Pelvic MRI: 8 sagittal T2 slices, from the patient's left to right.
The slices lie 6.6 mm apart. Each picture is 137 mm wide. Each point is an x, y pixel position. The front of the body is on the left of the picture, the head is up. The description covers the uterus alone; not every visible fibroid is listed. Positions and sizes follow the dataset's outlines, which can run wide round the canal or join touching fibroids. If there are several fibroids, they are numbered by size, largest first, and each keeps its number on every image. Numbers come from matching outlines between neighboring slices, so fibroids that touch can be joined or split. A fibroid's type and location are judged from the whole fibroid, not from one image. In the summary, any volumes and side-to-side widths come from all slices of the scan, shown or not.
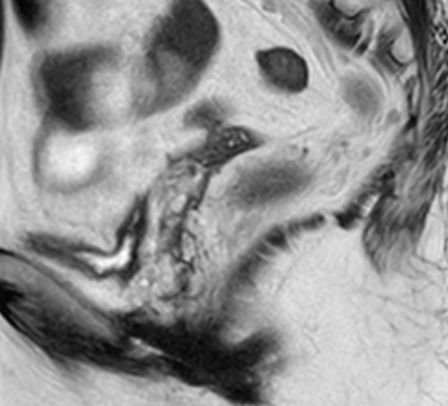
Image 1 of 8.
The slice passes through the left lateral part of the uterus, away from the endometrium.
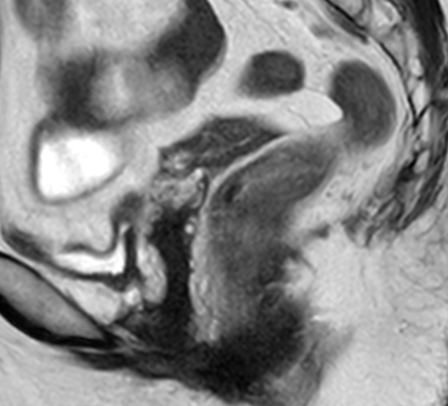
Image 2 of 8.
Level: through the left lateral part of the uterus.
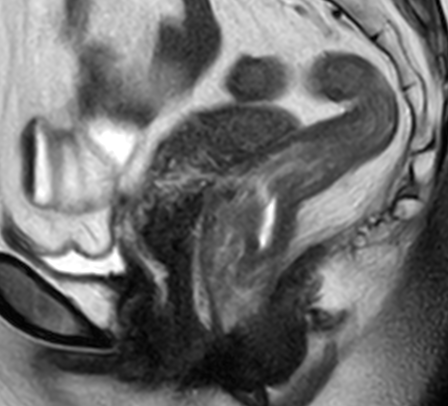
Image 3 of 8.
The plane lies through the left lateral part of the uterus.
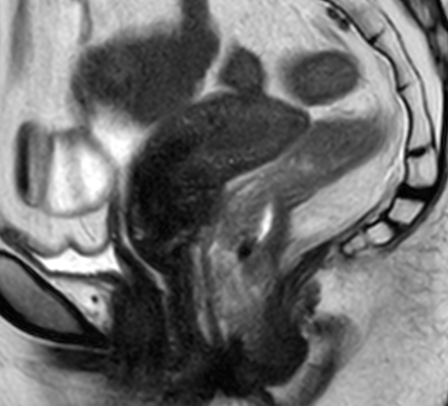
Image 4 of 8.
The slice passes through the myometrium beside the endometrial canal.
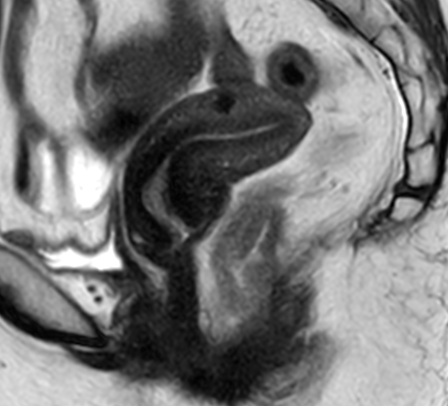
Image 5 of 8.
The plane lies through the endometrial and endocervical canals. There is a 7 x 6 mm intramural fibroid in the anterior uterine body at (223, 102).
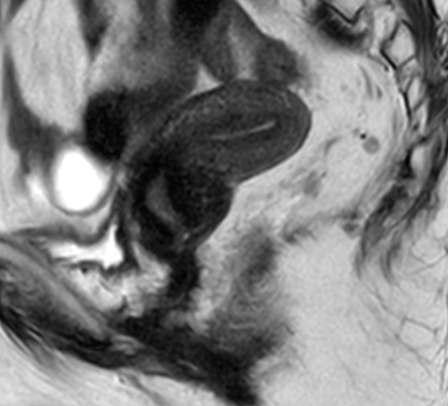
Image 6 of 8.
The slice passes along the endocervical canal and up the endometrial canal. In this plane the uterus measures 6.7 x 3.5 cm.
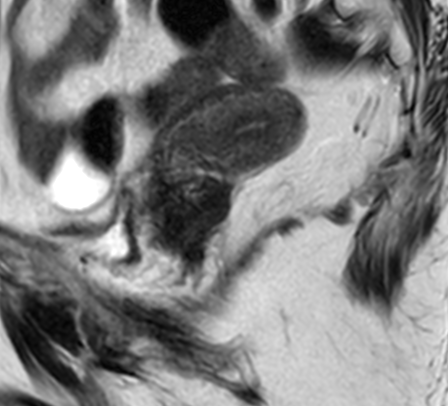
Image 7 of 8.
The slice passes through the edge of the endometrial canal.
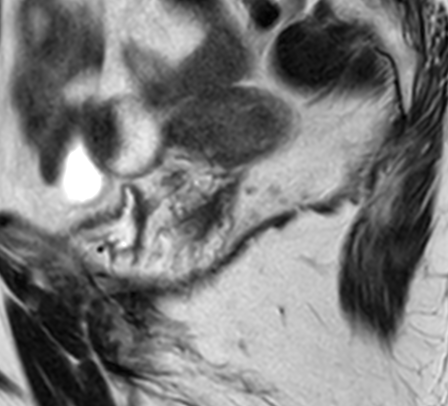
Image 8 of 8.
This image runs through the right lateral part of the uterus, away from the endometrium.
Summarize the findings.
The uterus is retroverted. With any fibroids the uterus measures about 6.7 x 3.5 x 5.3 cm (two sagittal diameters x width) and 60 mL. One fibroid is recorded. The fibroid (image 5): 7 x 6 mm, intramural, in the anterior uterine body.